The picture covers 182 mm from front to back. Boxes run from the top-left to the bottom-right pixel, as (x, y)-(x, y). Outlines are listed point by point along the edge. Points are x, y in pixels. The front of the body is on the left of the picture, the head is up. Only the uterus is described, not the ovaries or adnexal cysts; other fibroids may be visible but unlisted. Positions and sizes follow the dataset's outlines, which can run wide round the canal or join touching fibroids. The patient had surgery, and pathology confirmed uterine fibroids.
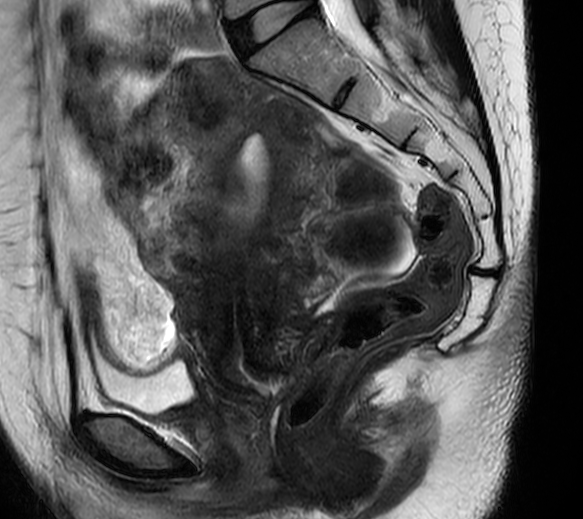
MRI of the pelvis, T2-weighted sagittal image, close-up.
Findings: This image runs through the endometrial and endocervical canals. At least eight leiomyomas are seen. Leiomyoma 1 at (223, 266): 3.4 x 1.6 cm, in the anterior uterine body, T2 hypointense to the myometrium. Leiomyoma 2 at (370, 238): 2.2 x 1.8 cm, intramural, in the posterior body, T2 hypointense to the myometrium. Leiomyoma 3 at (144, 166): 1.9 x 1.5 cm, intramural, in the anterior body, T2 hypointense to the myometrium. Leiomyoma 4 at (359, 183): 1.9 x 1.3 cm, intramural, in the posterior body, T2 hypointense to the myometrium. Leiomyoma 5 at (205, 104): 1.6 x 1.2 cm, at the anterior fundus, T2 hypointense to the myometrium. Leiomyoma 6 at (291, 124): 1.6 x 0.8 cm, intramural, in the posterior fundus, T2 hypointense to the myometrium. Leiomyoma 7 at (224, 182): 1.1 x 1.0 cm, T2 hypointense to the myometrium. Leiomyoma 8 at (179, 261): 10 x 6 mm, intramural, low in the anterior body, near the isthmus.
Impression: Multiple uterine leiomyomas, the largest 3.4 x 1.6 cm in this plane.